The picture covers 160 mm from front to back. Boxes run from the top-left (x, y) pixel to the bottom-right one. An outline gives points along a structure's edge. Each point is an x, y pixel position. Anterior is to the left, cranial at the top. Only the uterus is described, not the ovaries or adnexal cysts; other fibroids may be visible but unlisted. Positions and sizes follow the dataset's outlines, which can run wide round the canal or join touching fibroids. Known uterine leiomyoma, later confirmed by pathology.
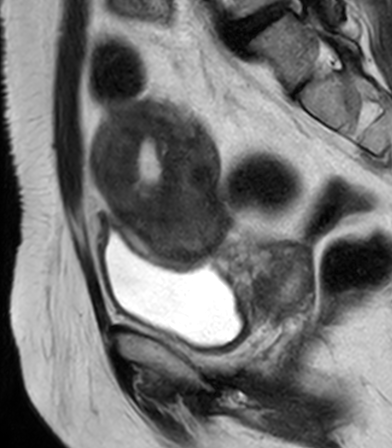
MRI of the pelvis, T2-weighted sagittal image, magnified view.
The plane lies through the endometrial canal. A 10 x 8 mm intramural fibroid is seen in the posterior body. It lies 12 mm from the endometrium. On T2 it is hypointense relative to the myometrium.
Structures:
- Uterus: outline 140,97 167,98 182,106 205,122 215,141 216,193 231,223 214,250 187,261 150,252 109,210 93,184 95,129 118,103
- Endometrial canal: outline 147,138 153,139 156,143 157,159 162,169 161,176 152,186 143,182 139,173 141,144
- Fibroid: box (191, 165) to (212, 183)